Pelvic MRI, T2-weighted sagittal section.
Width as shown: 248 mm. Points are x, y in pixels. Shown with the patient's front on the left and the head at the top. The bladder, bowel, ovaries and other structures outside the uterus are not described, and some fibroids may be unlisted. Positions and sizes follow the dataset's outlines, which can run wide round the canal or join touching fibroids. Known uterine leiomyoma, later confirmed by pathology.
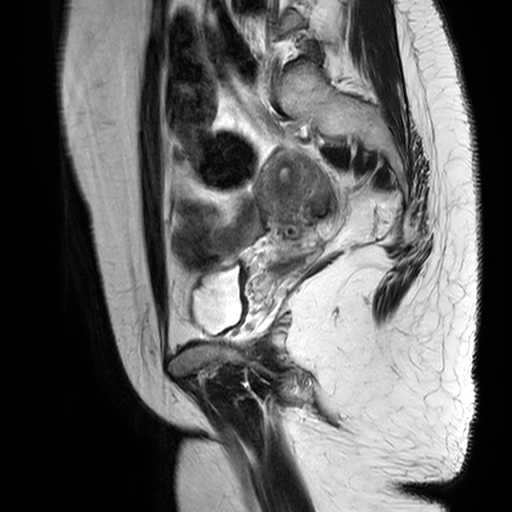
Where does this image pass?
The slice passes through the myometrium, at the margin of the endometrial canal.
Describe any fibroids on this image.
An intramural fibroid low in the posterior body, near the isthmus at (319, 203) measures 12 x 10 mm. It is hypointense to the myometrium on T2.
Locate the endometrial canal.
(284, 173).
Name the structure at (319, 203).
Fibroid.